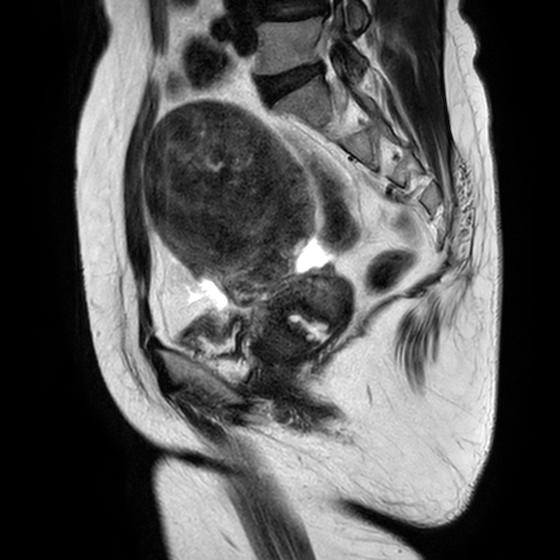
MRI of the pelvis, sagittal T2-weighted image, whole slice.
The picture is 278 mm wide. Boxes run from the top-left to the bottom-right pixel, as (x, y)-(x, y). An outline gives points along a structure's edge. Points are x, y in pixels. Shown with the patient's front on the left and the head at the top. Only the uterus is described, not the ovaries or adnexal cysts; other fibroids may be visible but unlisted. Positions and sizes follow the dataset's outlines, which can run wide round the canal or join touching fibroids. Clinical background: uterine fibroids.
Findings: The plane lies through the cervix and its canal but beside the endometrium. There is an 80 x 66 mm intramural myoma. It reaches the serosa. At least two nabothian cysts are seen, the largest 4 mm.
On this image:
- Uterus with any fibroids: outline (186, 101) (222, 103) (253, 119) (300, 167) (312, 224) (291, 268) (296, 274) (339, 279) (350, 291) (346, 317) (320, 343) (299, 353) (276, 349) (265, 332) (266, 297) (233, 300) (182, 260) (154, 227) (144, 203) (146, 153) (158, 123)
- Endocervical canal: outline (296, 313) (308, 324) (321, 323) (326, 325) (325, 332) (327, 335) (321, 341) (319, 339) (316, 340) (314, 335) (308, 332) (298, 320) (297, 315) (290, 315) (291, 320) (289, 319) (290, 314)
- Myoma: outline (190, 118) (210, 119) (239, 130) (260, 145) (283, 174) (288, 193) (285, 224) (268, 251) (245, 268) (221, 271) (192, 260) (160, 224) (156, 149) (170, 126)
- Nabothian cyst 1: box (290, 316)-(297, 321)
- Nabothian cyst 2: box (307, 334)-(313, 340)
Impression: Intramural uterine myoma, 80 x 66 mm in this plane.